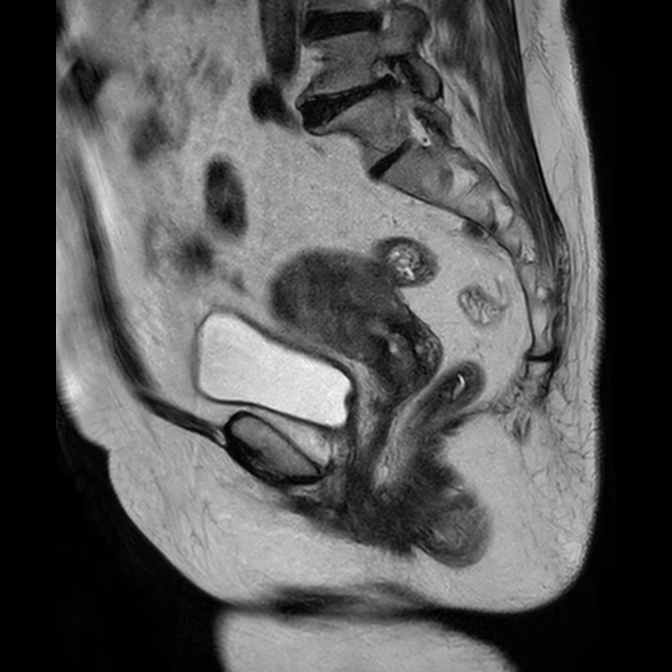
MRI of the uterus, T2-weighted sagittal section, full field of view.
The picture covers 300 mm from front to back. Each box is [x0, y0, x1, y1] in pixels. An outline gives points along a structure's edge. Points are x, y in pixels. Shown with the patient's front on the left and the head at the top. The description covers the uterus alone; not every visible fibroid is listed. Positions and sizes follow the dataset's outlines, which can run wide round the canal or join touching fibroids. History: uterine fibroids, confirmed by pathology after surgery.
This image runs through the endocervical canal, with the endometrium out of plane. There is a 3.7 x 3.1 cm leiomyoma. It is larger on neighboring slices. It is about isointense to the myometrium on T2. A 5 mm nabothian cyst is seen.